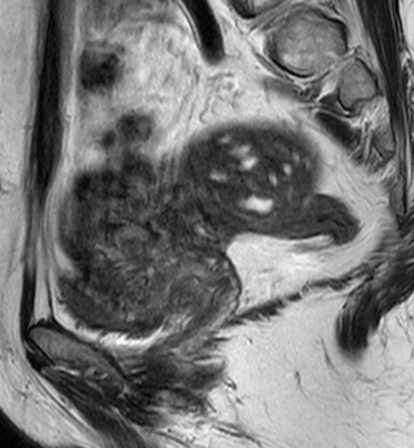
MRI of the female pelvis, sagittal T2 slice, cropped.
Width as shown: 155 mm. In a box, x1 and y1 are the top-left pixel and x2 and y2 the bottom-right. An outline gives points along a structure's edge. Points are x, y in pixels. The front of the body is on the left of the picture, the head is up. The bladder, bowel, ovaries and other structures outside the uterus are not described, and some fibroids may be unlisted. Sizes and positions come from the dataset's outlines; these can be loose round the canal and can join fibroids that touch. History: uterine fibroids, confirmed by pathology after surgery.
The plane lies through the lateral part of the uterus, away from the endometrium. A subserosal fibroid measures 52 x 39 mm. More than half of it projects beyond the myometrium. It has heterogeneous T2 signal.
[{"name": "whole uterus", "at": "outline 250,122 303,131 314,144 319,173 300,211 278,221 251,221 213,255 219,273 203,303 173,313 138,313 69,274 61,260 60,216 76,177 107,162 176,151 215,126"}, {"name": "fibroid", "at": "outline 250,122 296,127 314,144 316,186 301,210 283,220 246,221 204,206 182,172 186,150 203,132"}]